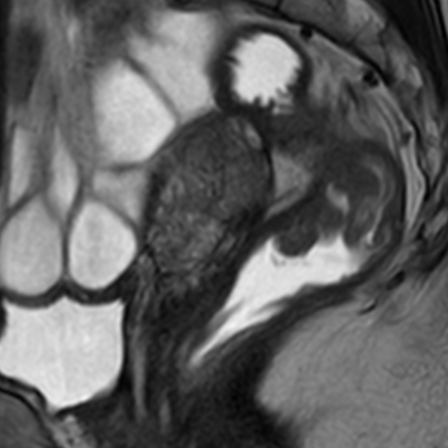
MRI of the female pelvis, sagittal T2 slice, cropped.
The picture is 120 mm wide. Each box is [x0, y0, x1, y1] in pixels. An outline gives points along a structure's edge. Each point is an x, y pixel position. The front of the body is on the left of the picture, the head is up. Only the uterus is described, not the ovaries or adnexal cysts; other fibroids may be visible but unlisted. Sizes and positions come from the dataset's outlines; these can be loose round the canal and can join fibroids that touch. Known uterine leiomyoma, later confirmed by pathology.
The slice passes through the lateral part of the uterus.
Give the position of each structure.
The uterus lies at box [146, 113, 267, 305].